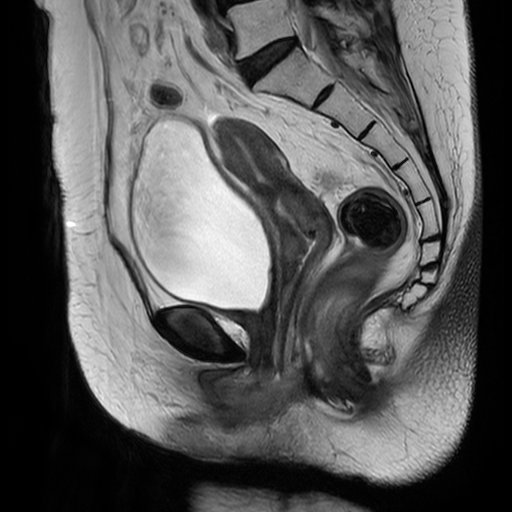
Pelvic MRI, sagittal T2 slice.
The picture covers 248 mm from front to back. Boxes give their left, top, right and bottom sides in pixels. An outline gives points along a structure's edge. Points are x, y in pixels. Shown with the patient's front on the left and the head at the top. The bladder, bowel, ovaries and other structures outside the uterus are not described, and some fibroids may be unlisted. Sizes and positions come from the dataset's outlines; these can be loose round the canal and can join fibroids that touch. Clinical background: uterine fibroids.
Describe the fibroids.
An 11 x 6 mm intramural fibroid is seen in the posterior body just above the isthmus at (281, 171).
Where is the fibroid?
Box left=274, top=157, right=288, bottom=177.
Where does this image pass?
This image runs along the endocervical canal and up the endometrial canal.
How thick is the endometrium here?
The endometrium is about 3 mm thick on this image.